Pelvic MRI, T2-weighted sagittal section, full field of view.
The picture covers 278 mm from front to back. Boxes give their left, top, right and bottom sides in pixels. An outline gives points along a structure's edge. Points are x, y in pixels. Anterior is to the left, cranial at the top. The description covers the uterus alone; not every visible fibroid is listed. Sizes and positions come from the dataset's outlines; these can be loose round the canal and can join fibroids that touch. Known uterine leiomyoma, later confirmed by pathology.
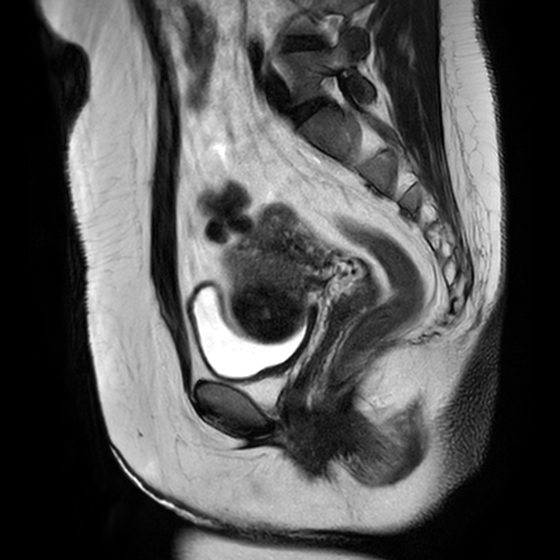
The slice passes through the lateral part of the uterus, away from the endometrium. There is a 3.9 x 3.1 cm leiomyoma. On T2 it is hypointense relative to the myometrium.
[{"name": "uterus with any fibroids", "at": "outline (284, 204) (335, 257) (307, 288) (301, 326) (284, 339) (259, 341) (241, 327) (230, 302) (232, 281) (217, 261) (224, 250) (239, 245) (262, 222) (270, 207)"}, {"name": "leiomyoma", "at": "outline (258, 280) (286, 285) (305, 300) (301, 326) (284, 339) (259, 341) (250, 336) (231, 307) (230, 295)"}]